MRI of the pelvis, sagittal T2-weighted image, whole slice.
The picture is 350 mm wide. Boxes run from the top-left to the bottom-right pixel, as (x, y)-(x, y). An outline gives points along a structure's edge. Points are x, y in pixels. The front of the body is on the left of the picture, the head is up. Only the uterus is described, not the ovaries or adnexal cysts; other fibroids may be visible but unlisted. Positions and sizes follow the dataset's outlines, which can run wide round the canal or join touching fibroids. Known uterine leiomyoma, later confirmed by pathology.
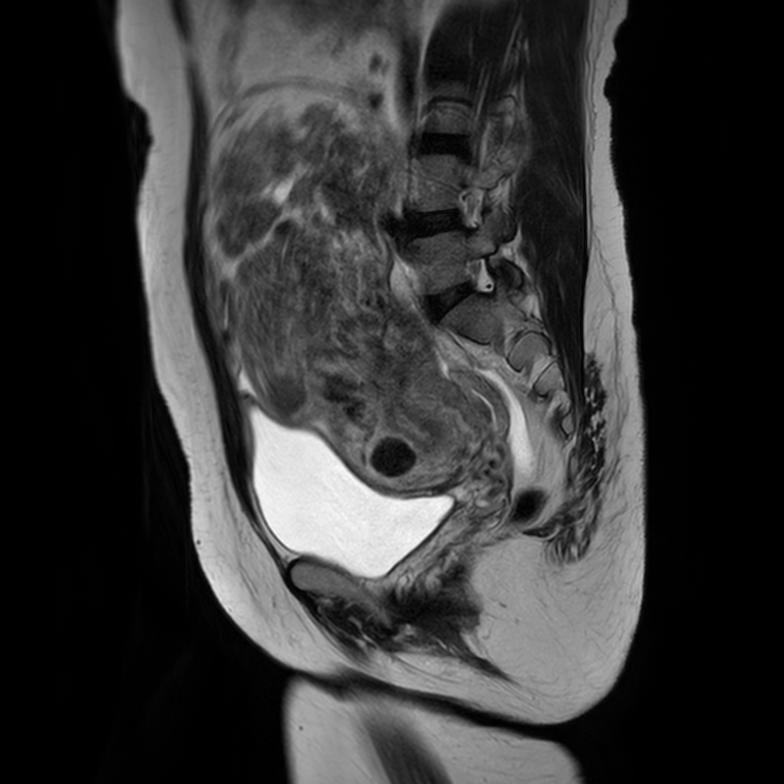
The plane lies through the body of the uterus and its endometrium. Two fibroids are recorded on this image. Fibroid 1: 182 x 97 mm, subserosal, off the fundus, heterogeneous T2 signal. Fibroid 2: 20 x 19 mm, intramural, in the anterior body, T2 hypointense to the myometrium.
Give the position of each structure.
The uterus with any fibroids lies at box (201, 75)-(480, 489).
The endometrium is seen at outline (400, 414) (405, 415) (418, 429) (428, 433) (426, 439) (429, 442) (418, 440) (410, 431) (398, 425) (396, 416).
Fibroid 1 is seen at outline (296, 75) (356, 91) (381, 119) (392, 154) (378, 214) (391, 259) (388, 282) (430, 340) (429, 349) (407, 365) (375, 404) (366, 472) (318, 425) (284, 421) (254, 394) (237, 392) (209, 299) (201, 218) (212, 127) (220, 110) (255, 82).
Fibroid 2 lies at outline (385, 436) (400, 439) (411, 447) (415, 462) (405, 472) (385, 476) (371, 467) (371, 453).